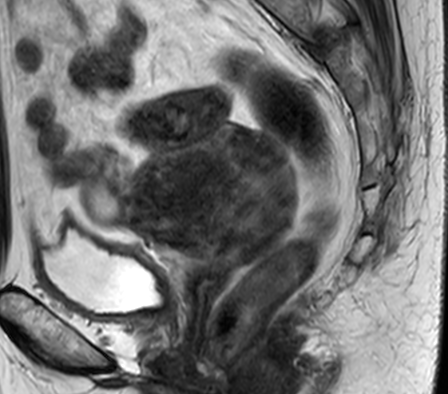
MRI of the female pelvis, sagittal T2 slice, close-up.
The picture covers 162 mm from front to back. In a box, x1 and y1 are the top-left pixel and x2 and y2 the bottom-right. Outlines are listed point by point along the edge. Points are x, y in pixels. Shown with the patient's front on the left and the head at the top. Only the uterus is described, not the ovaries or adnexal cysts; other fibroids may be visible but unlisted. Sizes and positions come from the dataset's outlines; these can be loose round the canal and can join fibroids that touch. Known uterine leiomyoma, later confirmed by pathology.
The slice passes through a fibroid, away from the endometrium. A myoma measures 62 x 50 mm.
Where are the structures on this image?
The myoma lies at box x1=128 y1=123 x2=296 y2=264.